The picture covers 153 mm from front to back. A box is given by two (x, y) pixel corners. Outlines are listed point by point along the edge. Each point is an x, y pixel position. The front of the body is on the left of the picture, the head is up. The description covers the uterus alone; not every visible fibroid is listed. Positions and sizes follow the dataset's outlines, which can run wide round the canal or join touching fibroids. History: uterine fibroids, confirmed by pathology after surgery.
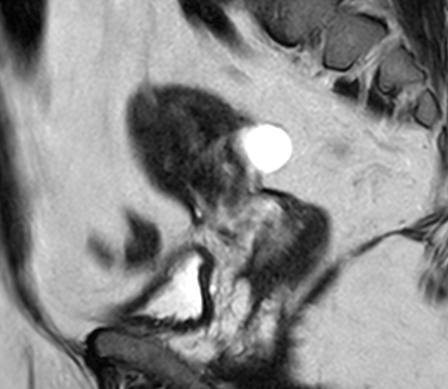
Pelvic MRI, T2-weighted sagittal section, cropped.
This image runs through the lateral part of the uterus, away from the endometrium.
The uterus lies at box (125, 87)-(239, 224).